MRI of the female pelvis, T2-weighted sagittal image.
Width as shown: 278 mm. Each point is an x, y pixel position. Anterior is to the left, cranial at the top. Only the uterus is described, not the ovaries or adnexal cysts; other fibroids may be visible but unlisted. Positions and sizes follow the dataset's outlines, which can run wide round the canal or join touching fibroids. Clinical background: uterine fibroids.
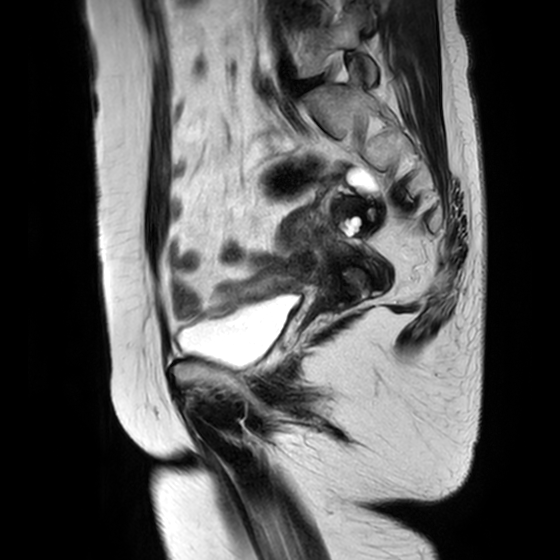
The plane lies through the endocervical canal, with the endometrium out of plane. This slice shows at least two fibroids. Fibroid 1: 11 x 11 mm, intramural, T2 hypointense to the myometrium. Fibroid 2: 8 x 4 mm, intramural.
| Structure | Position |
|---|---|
| myometrium | (336, 253) |
| endocervical canal | (357, 277) |
| fibroid 1 | (307, 261) |
| fibroid 2 | (324, 230) |